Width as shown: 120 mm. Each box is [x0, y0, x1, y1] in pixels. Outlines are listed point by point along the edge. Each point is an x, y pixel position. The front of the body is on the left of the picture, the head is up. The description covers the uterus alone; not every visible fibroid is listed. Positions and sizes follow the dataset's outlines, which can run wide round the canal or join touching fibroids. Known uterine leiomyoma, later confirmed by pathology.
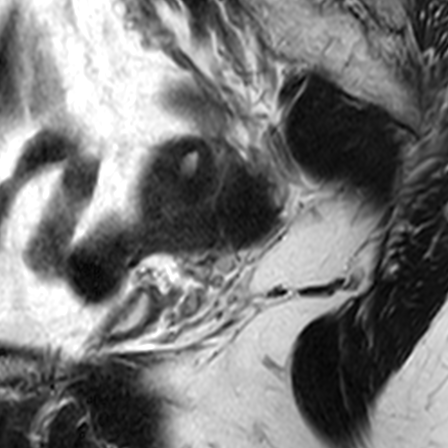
Pelvic MRI, T2-weighted sagittal section, magnified view.
The plane lies through the edge of the endometrial canal. At least two myomas are seen. Myoma 1: 21 x 16 mm, intramural/subserosal, in the posterior body just above the isthmus, T2 hypointense to the myometrium. Myoma 2: 14 x 14 mm, intramural, reaching the serosa.
[{"name": "uterus", "at": "outline 174,138 214,140 270,174 280,197 277,223 264,244 170,253 150,252 140,241 134,228 138,170 150,150"}, {"name": "endometrial canal", "at": "box [181, 152, 196, 174]"}, {"name": "myoma 1", "at": "outline 242,170 259,172 271,186 277,205 266,237 248,246 232,241 219,214 224,185"}, {"name": "myoma 2", "at": "outline 192,205 210,208 219,224 219,237 215,244 201,253 192,253 181,248 172,233 176,215"}]